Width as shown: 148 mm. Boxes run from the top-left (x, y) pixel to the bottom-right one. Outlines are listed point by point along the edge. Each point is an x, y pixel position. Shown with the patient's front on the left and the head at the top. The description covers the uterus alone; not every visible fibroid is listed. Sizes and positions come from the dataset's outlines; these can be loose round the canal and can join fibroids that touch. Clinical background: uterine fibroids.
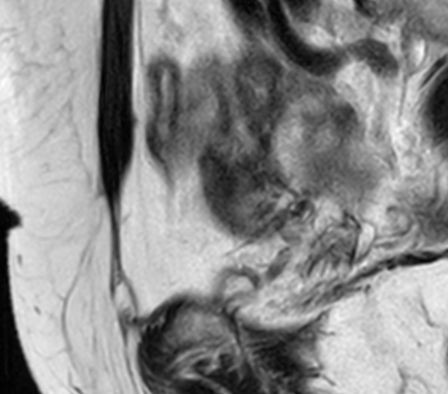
MRI of the female pelvis, T2-weighted sagittal image, cropped.
This image runs through the lateral part of the uterus.
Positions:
- Whole uterus: box (201, 153) to (287, 237)